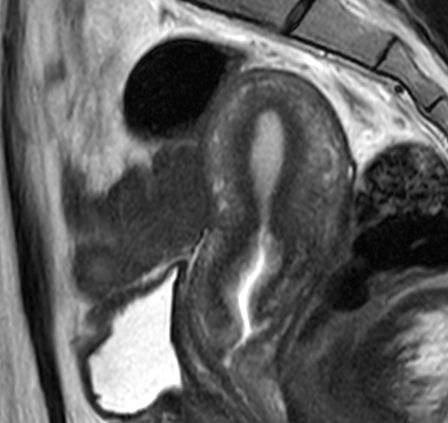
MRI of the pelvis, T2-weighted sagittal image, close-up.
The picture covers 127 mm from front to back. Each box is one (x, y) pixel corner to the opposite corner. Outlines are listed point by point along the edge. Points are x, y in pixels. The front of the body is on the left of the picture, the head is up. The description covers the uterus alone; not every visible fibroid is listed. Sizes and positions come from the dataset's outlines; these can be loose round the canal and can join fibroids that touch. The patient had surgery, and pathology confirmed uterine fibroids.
The plane lies through the endometrial and endocervical canals. The endometrium is about 8 mm thick on this image.
[{"name": "whole uterus", "at": "box (185, 70) to (351, 355)"}, {"name": "endometrial and endocervical canal", "at": "outline 264,110 277,117 282,141 279,171 267,192 267,228 282,248 277,271 257,301 255,320 243,332 236,325 229,284 259,228 250,146 257,117"}]